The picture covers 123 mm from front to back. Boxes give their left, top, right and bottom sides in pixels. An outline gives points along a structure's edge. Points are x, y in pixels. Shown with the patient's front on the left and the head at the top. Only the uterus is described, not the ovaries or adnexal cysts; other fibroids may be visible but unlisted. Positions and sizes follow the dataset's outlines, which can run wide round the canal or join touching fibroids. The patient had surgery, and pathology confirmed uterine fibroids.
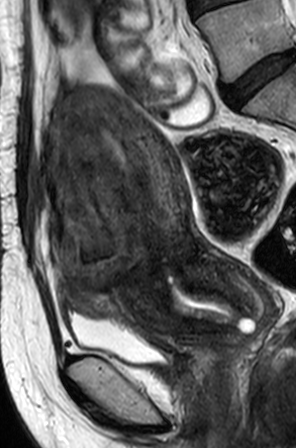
Pelvic MRI, sagittal T2-weighted image.
This image runs through the endometrial and endocervical canals. In this plane the uterus measures 127 x 68 mm, leiomyomas included. A 37 x 32 mm leiomyoma is seen in the anterior body. It is heterogeneous on T2, with areas of lower and higher signal. An 8 mm nabothian cyst is seen.
The uterus lies at box left=43, top=87, right=258, bottom=347.
The endocervical canal lies at outline (168, 272) (171, 273) (177, 285) (184, 293) (195, 296) (218, 296) (234, 310) (247, 316) (242, 316) (236, 326) (234, 326) (206, 317) (180, 312) (174, 305).
The endometrium occupies outline (101, 127) (108, 131) (121, 147) (124, 158) (123, 162) (113, 151) (110, 142) (101, 131).
The leiomyoma occupies box left=63, top=213, right=142, bottom=289.
The nabothian cyst is seen at box left=236, top=317, right=255, bottom=332.